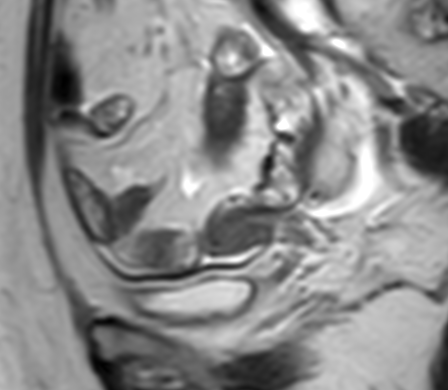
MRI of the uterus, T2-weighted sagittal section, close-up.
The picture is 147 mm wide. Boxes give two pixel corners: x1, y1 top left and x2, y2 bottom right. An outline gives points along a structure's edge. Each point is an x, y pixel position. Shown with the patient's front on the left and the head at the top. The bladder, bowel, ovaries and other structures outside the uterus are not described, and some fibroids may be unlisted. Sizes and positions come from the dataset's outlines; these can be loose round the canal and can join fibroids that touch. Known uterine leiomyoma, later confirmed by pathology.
Level: through the lateral part of the uterus, away from the endometrium.
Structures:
- Whole uterus: box x1=202 y1=211 x2=274 y2=252